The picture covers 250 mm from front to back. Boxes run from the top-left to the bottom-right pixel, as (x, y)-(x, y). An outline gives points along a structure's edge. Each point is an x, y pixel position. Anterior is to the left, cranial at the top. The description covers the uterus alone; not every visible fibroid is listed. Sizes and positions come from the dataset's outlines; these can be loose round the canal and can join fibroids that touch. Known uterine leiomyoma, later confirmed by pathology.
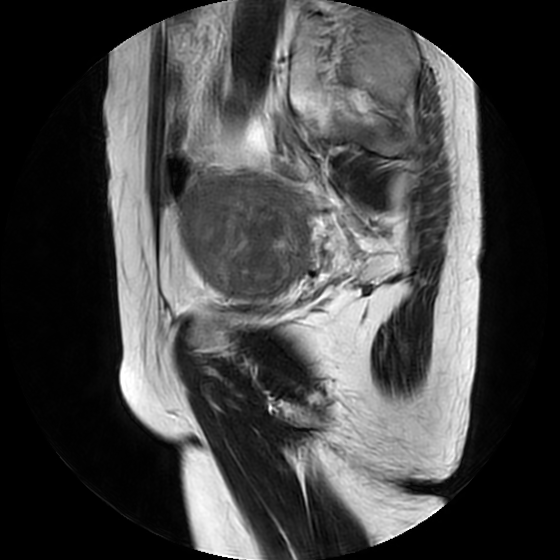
MRI of the female pelvis, T2-weighted sagittal section, full field of view.
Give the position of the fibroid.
Box (196, 197)-(294, 293).
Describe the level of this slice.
This image runs through the lateral part of the uterus, away from the endometrium.
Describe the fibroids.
A 47 x 45 mm fibroid is seen. It is about isointense to the myometrium on T2.